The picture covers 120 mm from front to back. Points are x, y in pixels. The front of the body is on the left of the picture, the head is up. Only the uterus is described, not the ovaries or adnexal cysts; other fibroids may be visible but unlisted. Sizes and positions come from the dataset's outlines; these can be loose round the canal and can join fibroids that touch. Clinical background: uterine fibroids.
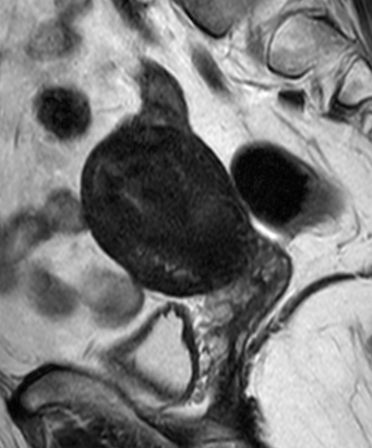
Pelvic MRI, T2-weighted sagittal image, cropped.
The slice passes through the lateral part of the uterus. An intramural myoma measures 1.8 x 1.6 cm. This slice cuts it off-center. It is heterogeneous on T2, with areas of lower and higher signal.
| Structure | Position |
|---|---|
| myometrium | (138, 186) |
| myoma | (210, 224) |